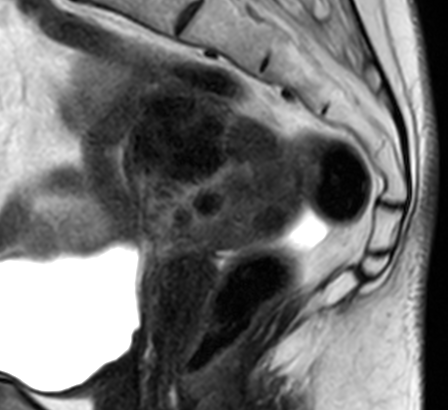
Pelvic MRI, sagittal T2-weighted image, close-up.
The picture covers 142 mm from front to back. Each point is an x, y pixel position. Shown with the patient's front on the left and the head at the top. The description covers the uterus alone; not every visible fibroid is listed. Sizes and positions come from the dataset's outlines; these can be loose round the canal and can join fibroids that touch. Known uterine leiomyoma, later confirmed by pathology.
Level: through the lateral part of the uterus. Four myomas are recorded on this image. Myoma 1: 46 x 29 mm, intramural/subserosal, T2 hypointense to the myometrium. Myoma 2: 11 x 8 mm, intramural/subserosal, T2 hypointense to the myometrium. Myoma 3: 10 x 8 mm, intramural, T2 hypointense to the myometrium. Myoma 4: 6 x 5 mm, intramural.
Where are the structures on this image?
Myometrium: (279, 179).
Myoma 1 is seen at (180, 138).
Myoma 2: (266, 221).
Myoma 3 is seen at (208, 202).
Myoma 4: (182, 216).